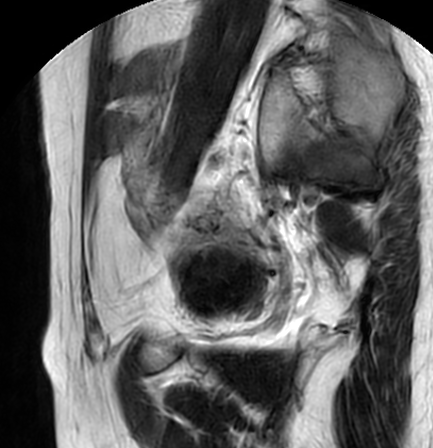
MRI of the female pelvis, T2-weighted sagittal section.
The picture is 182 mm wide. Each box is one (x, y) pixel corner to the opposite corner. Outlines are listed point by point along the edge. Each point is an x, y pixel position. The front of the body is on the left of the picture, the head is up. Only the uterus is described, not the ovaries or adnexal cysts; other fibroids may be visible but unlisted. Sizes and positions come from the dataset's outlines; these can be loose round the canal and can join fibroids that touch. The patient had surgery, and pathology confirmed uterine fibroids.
The plane lies through the lateral part of the uterus, away from the endometrium. A 34 x 32 mm intramural leiomyoma is seen. It is T2 hypointense to the myometrium.
The uterus with any fibroids occupies box (165, 198) to (275, 326).
The leiomyoma occupies box (178, 246) to (256, 317).